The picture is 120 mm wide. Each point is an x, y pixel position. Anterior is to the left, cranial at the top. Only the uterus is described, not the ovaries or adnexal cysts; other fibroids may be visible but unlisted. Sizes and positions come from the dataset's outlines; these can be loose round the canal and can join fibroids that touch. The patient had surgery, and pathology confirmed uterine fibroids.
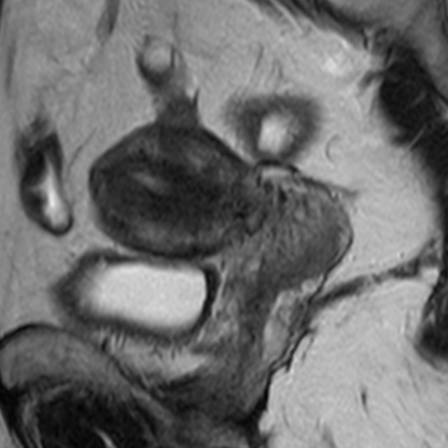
MRI of the female pelvis, sagittal T2 slice, close-up.
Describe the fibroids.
A fibroid at the fundus at (103, 190) measures 10 x 7 mm. This slice cuts it off-center. It is T2 isointense to the myometrium.
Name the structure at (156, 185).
Endometrial canal.
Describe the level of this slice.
This image runs through the myometrium, at the margin of the endometrial canal.
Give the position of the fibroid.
(103, 190).